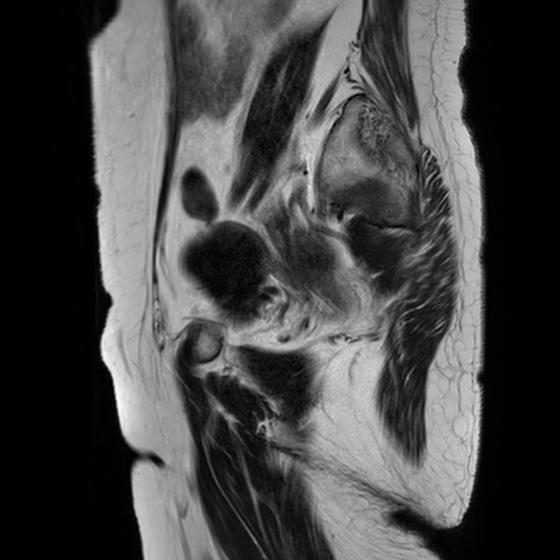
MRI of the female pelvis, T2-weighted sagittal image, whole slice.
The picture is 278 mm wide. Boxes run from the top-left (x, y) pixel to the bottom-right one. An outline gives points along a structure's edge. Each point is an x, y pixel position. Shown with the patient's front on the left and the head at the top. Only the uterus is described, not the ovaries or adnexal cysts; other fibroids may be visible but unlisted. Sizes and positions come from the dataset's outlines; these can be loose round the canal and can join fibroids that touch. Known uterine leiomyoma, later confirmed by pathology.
Findings: This image runs through a fibroid, away from the endometrium. A myoma measures 4.3 x 4.2 cm. This slice cuts it off-center. On T2 it is hypointense relative to the myometrium.
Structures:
- Myoma: outline 228,222 240,223 259,235 269,258 266,280 237,308 221,306 185,261 188,246 210,236 217,224
Impression: Uterine myoma, 4.3 x 4.2 cm in this plane.